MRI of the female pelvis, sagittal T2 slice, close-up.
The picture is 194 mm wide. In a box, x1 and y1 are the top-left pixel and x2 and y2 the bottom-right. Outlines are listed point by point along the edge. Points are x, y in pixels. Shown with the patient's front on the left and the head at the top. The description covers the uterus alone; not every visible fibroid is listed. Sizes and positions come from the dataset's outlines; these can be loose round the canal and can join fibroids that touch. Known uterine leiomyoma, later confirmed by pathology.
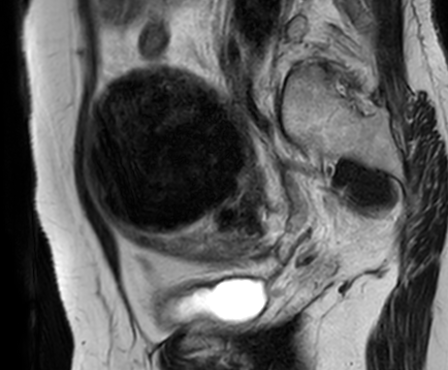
The plane lies through the lateral part of the uterus, away from the endometrium. This slice shows at least two myomas. Myoma 1 at (163, 150): 7.3 x 7.1 cm, intramural/subserosal. Myoma 2 at (242, 215): 3.3 x 2.3 cm. Both are hypointense to the myometrium on T2.